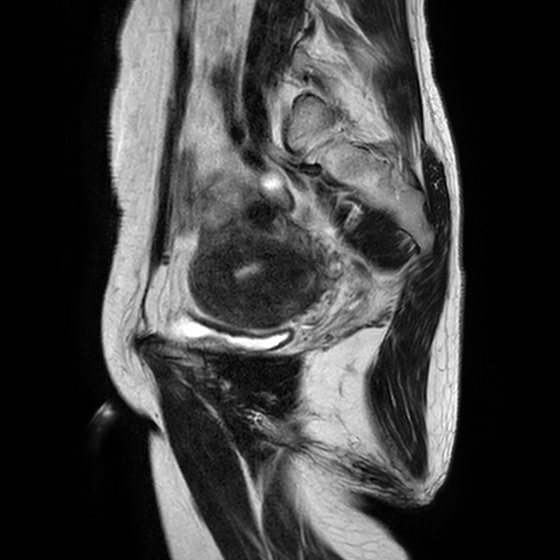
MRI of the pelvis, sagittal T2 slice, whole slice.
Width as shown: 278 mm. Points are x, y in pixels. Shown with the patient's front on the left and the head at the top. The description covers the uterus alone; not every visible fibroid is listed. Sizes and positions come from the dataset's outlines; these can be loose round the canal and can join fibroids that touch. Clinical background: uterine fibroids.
The slice passes through the body of the uterus and its endometrium. At least two fibroids are seen. Fibroid 1 at (266, 213): 14 x 10 mm, intramural, in the posterior uterine body, T2 hypointense to the myometrium. Fibroid 2 at (300, 277): 11 x 10 mm, intramural.